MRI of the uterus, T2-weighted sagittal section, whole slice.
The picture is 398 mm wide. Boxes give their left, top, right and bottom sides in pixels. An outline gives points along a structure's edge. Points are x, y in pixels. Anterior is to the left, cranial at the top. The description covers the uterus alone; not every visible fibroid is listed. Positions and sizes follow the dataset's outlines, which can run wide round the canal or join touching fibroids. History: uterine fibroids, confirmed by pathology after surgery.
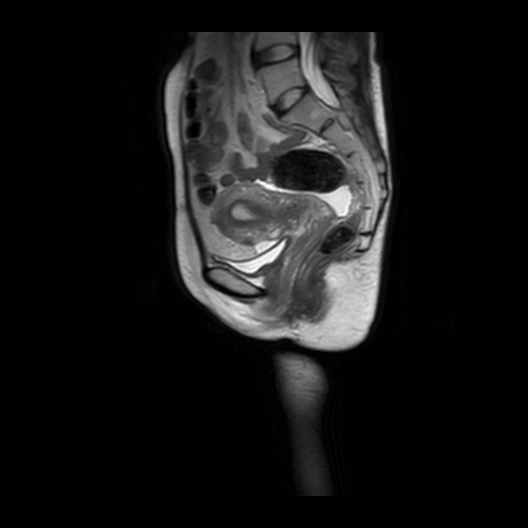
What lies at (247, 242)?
Leiomyoma.
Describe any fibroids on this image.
There is an 11 x 6 mm leiomyoma in the anterior body at (247, 242). It is larger on neighboring slices.
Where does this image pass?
The plane lies through the endometrial canal.
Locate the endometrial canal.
Box left=231, top=203, right=260, bottom=219.